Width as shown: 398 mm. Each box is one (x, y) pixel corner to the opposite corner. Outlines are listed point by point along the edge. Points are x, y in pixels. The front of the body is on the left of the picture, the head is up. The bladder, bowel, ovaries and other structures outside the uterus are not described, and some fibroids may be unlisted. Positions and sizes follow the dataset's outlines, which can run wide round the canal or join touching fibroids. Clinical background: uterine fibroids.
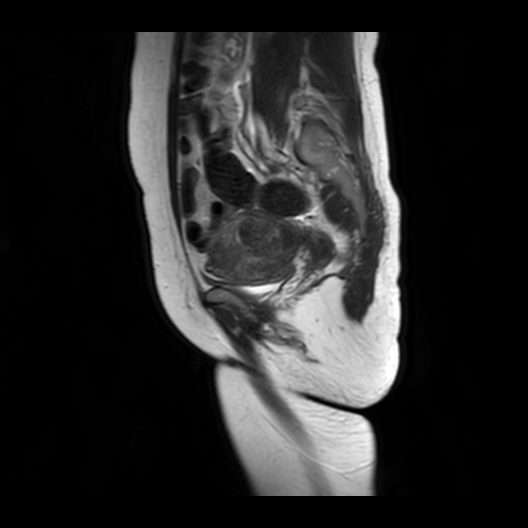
MRI of the female pelvis, sagittal T2 slice, full field of view.
The plane lies through the lateral part of the uterus, away from the endometrium. A fibroid at (250, 233) measures 2.6 x 2.2 cm.